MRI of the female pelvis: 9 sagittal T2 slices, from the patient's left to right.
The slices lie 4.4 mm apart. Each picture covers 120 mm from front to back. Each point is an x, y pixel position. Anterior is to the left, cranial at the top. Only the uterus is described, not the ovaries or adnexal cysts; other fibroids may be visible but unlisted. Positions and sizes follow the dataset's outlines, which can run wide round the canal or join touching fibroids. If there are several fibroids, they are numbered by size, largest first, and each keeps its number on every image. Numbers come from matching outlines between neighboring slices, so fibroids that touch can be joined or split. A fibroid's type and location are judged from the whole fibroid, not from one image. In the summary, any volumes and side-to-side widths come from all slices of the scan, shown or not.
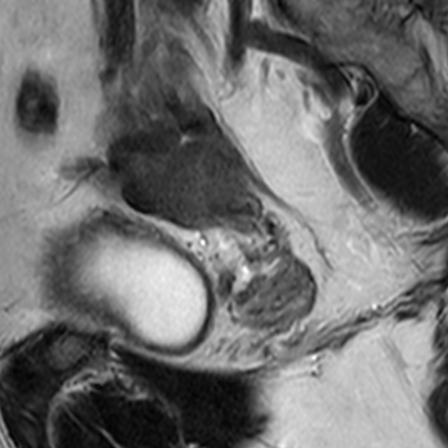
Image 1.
This image runs through the left lateral part of the uterus, away from the endometrium. One fibroid is recorded on this image. Fibroid 2 at (135, 195): 9 x 6 mm, intramural/subserosal, at the anterior fundus.
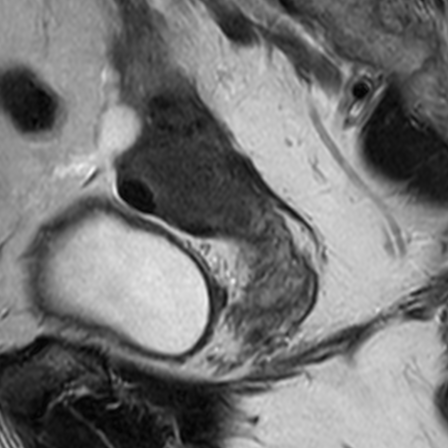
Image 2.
The slice passes through the left lateral part of the uterus, away from the endometrium. One fibroid is recorded on this image. Fibroid 2 at (140, 195): 1.1 x 0.7 cm, intramural/subserosal, in the anterior fundus, T2 hypointense to the myometrium.
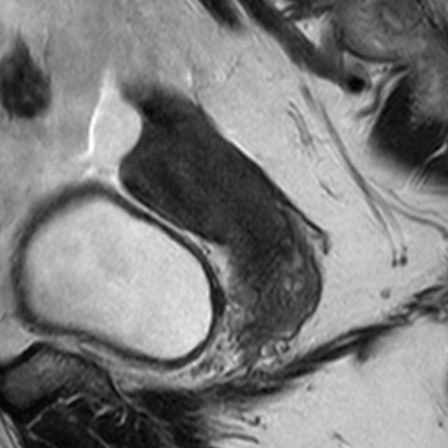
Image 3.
This image runs through the left lateral part of the uterus, away from the endometrium. At least one fibroid is seen. Fibroid 2 at (135, 187): 1.0 x 0.5 cm, intramural/subserosal, in the anterior fundus.
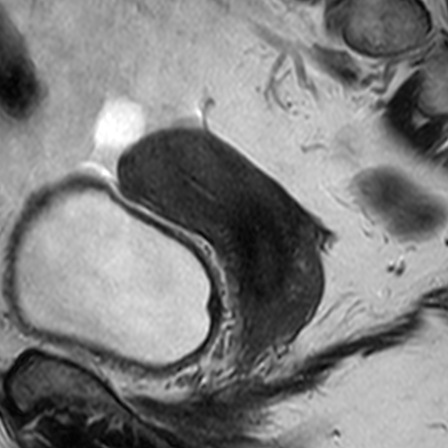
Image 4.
Level: through the endocervical canal and the edge of the endometrial canal. At least one fibroid is seen. Fibroid 1 at (130, 177): 1.0 x 0.6 cm, intramural/subserosal, at the anterior fundus. Fibroid 1 lies mostly within the myometrium and has a subserosal part.
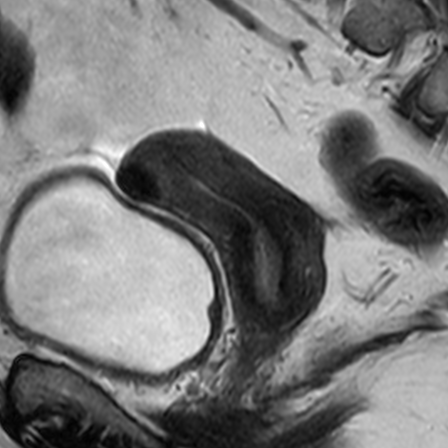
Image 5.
This image runs along the endocervical canal and up the endometrial canal. One fibroid is recorded on this image. Fibroid 1 at (136, 183): 1.4 x 0.9 cm, intramural/subserosal, at the anterior fundus, T2 hypointense to the myometrium.
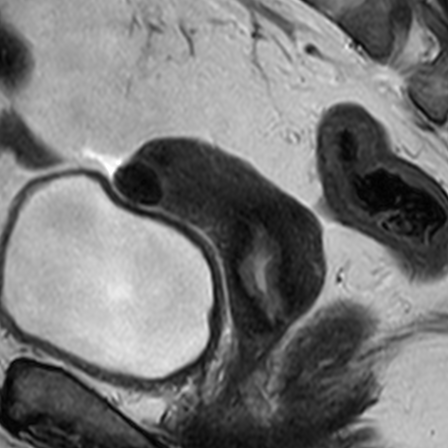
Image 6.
The slice passes through the endocervical canal, with the endometrium out of plane. At least one fibroid is seen. Fibroid 1 at (140, 182): 1.5 x 1.0 cm, intramural/subserosal, in the anterior fundus, T2 hypointense to the myometrium. Fibroid 1 lies mostly within the myometrium and has a subserosal part.
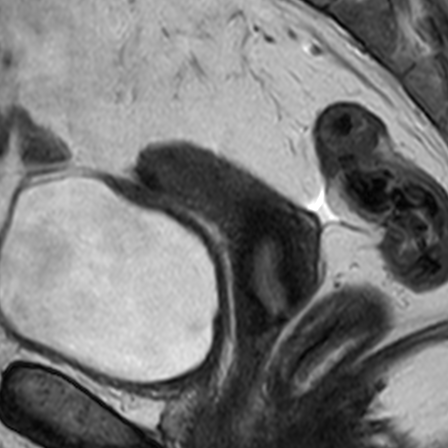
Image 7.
The slice passes through the endocervical canal, with the endometrium out of plane. At least one fibroid is seen. Fibroid 1 at (151, 180): 8 x 4 mm, in the anterior fundus.
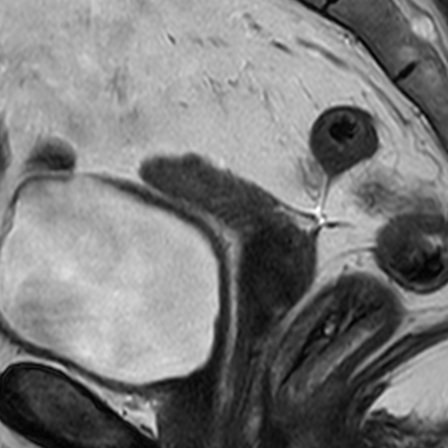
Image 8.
Level: through the myometrium beside the endometrial canal.
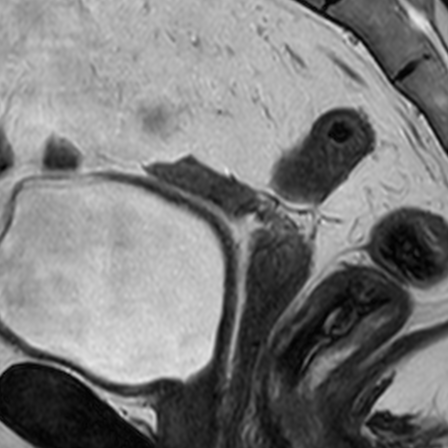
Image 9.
The plane lies through the right lateral part of the uterus, away from the endometrium.
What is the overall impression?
Anteverted uterus. Uterine size with any fibroids: about 6.5 x 3.8 x 4.0 cm, 40 mL. At least two fibroids are recorded. Fibroid 1, the largest (image 6): 1.5 x 1.0 x 1.8 cm, intramural/subserosal, at the anterior fundus, T2 hypointense to the myometrium. Fibroid 2 (image 2): 1.1 x 0.7 cm, intramural/subserosal, in the anterior fundus, T2 hypointense to the myometrium. The diagnosis of leiomyoma was confirmed by pathology.